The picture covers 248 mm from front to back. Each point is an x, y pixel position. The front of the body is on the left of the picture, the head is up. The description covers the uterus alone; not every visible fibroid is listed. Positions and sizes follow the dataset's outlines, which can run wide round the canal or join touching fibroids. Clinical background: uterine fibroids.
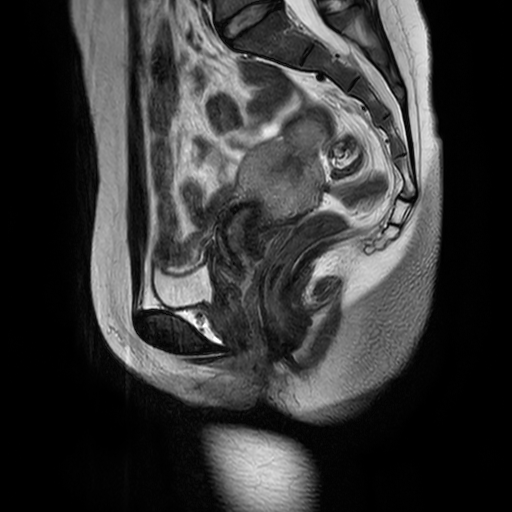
MRI of the female pelvis, T2-weighted sagittal image.
The slice passes through the endocervical canal, with the endometrium out of plane. There is a 25 x 21 mm leiomyoma at (311, 129). It is larger on neighboring slices. It is T2 isointense to the myometrium.